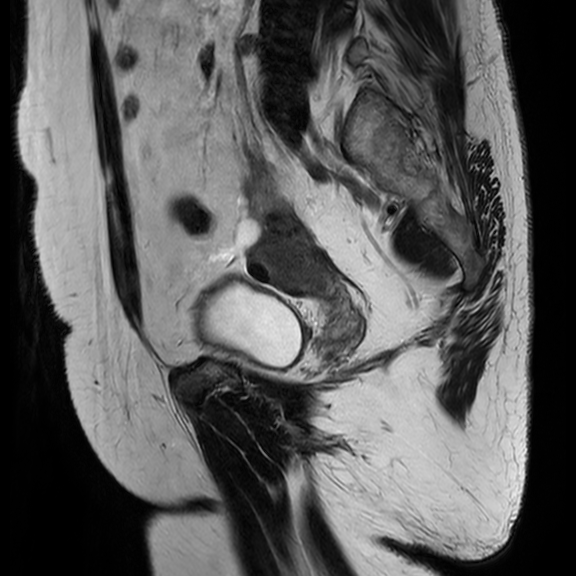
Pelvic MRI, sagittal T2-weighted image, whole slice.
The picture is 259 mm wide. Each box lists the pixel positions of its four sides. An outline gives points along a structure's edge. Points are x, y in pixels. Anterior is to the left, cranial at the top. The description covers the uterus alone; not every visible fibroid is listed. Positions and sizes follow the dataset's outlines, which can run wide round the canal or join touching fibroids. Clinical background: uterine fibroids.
Level: through the lateral part of the uterus. An intramural/subserosal leiomyoma at (260, 272) measures 11 x 7 mm. It lies mostly within the myometrium and has a subserosal part. It is hypointense to the myometrium on T2.